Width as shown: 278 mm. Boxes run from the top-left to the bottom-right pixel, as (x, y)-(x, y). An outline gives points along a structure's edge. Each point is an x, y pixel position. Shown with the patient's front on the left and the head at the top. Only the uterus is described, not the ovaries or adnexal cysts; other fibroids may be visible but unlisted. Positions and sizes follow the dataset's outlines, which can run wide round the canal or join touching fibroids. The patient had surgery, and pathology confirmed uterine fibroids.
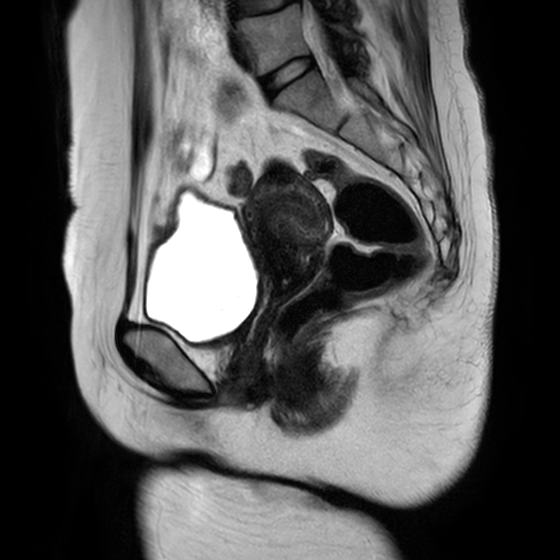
Pelvic MRI, sagittal T2-weighted image, whole slice.
Findings: This image runs through the myometrium, with the endometrium out of plane. An 18 x 13 mm subserosal fibroid is seen at (278, 170). More than half of it projects beyond the myometrium.
Impression: Subserosal uterine fibroid, 18 x 13 mm in this plane.